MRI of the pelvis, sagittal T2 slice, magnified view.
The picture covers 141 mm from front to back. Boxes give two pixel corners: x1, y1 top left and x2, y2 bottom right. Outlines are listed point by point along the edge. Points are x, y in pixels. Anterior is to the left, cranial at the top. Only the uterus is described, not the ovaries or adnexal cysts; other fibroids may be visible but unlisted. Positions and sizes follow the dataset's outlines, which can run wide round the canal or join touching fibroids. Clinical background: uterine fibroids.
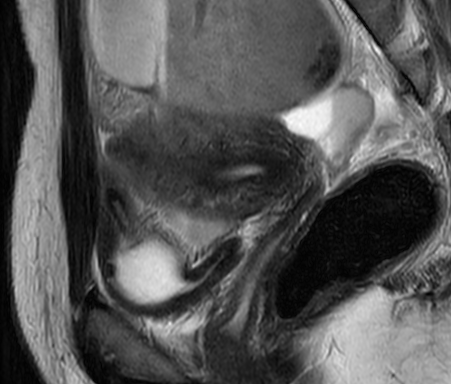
Level: through the cervix and its canal but beside the endometrium.
The uterus with any fibroids lies at outline 150,103 266,117 319,145 323,176 295,208 240,222 197,221 151,205 122,186 105,153 107,140.
The endocervical canal lies at box x1=213 y1=162 x2=267 y2=181.